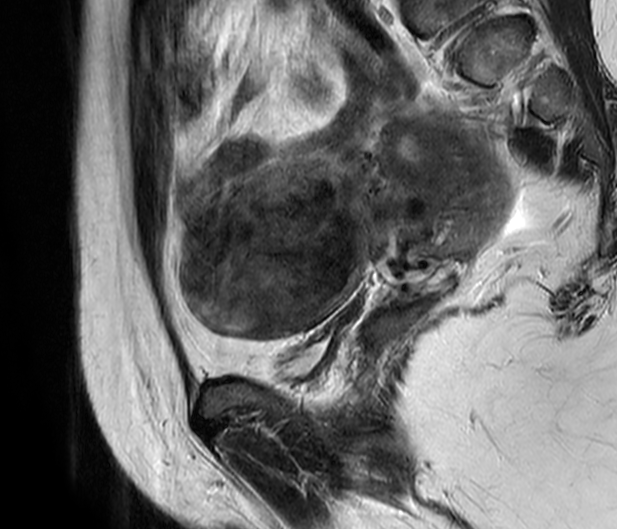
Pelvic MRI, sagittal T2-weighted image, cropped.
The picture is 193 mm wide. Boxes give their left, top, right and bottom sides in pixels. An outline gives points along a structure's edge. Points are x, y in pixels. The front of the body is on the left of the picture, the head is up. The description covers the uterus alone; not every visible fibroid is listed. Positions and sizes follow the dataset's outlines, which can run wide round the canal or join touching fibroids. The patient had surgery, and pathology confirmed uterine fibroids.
The plane lies through the endometrial canal. This slice shows at least two fibroids. Fibroid 1: 6.7 x 5.2 cm, subserosal. Fibroid 2: 6 x 5 mm, intramural. More than half of fibroid 1 projects beyond the myometrium.
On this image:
- Uterus with any fibroids: outline (401, 122) (456, 130) (493, 154) (513, 190) (498, 236) (473, 258) (447, 259) (417, 281) (393, 283) (372, 266) (357, 289) (291, 332) (240, 342) (206, 330) (178, 289) (184, 222) (193, 209) (284, 156) (361, 166) (382, 149) (389, 125)
- Endometrial canal: box left=401, top=133, right=421, bottom=159
- Fibroid 1: outline (284, 156) (322, 161) (352, 176) (368, 206) (370, 267) (357, 289) (313, 322) (240, 342) (206, 330) (182, 304) (184, 222) (222, 186)
- Fibroid 2: box left=409, top=199, right=423, bottom=214